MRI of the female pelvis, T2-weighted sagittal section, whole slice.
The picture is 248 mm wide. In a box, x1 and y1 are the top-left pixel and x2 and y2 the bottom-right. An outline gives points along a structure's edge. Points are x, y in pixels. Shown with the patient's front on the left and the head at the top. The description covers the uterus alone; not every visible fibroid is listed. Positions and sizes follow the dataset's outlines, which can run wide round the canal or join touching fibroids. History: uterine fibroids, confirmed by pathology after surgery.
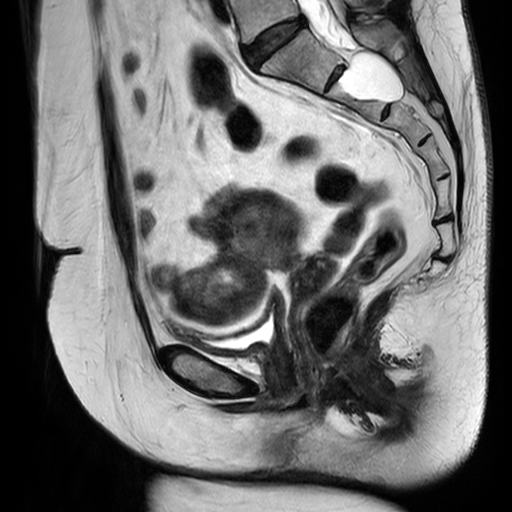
Findings: This image runs through the myometrium beside the endometrial canal. There is an 11 x 8 mm intramural fibroid. It is hypointense to the myometrium on T2.
Structures:
- Uterus: box x1=228 y1=205 x2=332 y2=297
- Fibroid: box x1=279 y1=222 x2=297 y2=241
Impression: Intramural uterine fibroid, 11 x 8 mm in this plane.